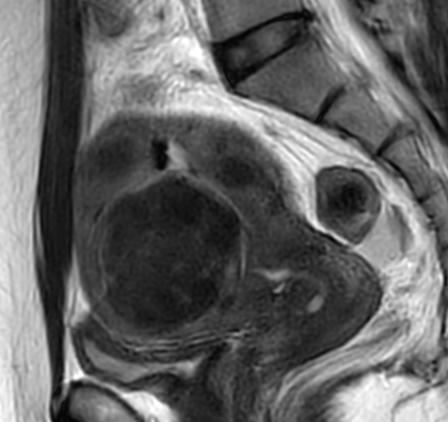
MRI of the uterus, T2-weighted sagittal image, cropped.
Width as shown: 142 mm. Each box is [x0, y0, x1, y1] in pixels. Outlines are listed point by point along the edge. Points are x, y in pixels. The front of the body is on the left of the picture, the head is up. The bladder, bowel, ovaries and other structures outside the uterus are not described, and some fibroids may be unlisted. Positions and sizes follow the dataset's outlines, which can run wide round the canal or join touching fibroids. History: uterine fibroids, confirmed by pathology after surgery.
The plane lies along the endocervical canal and up the endometrial canal. Anteverted uterus. Size of the uterus in this plane: 10.2 x 7.8 cm, leiomyomas included. At least four leiomyomas are seen. Leiomyoma 1: 5.2 x 4.1 cm, transmural (submucosal/subserosal), in the anterior uterine body, T2 hypointense to the myometrium. Leiomyoma 2: 1.6 x 1.0 cm, intramural, in the posterior uterine body, T2 hypointense to the myometrium. Leiomyoma 3: 1.2 x 0.9 cm, in the anterior fundus, T2 hypointense to the myometrium. Leiomyoma 4: 1.1 x 0.8 cm, submucosal. Leiomyoma 1 takes up nearly the full thickness of the myometrium, from endometrium to serosa.
The uterus with any fibroids lies at box [75, 113, 368, 359].
The endocervical canal occupies outline 284,267 291,269 294,273 304,271 324,283 325,295 318,308 314,311 307,310 308,304 319,291 314,281 302,277 283,277 278,280 271,280 259,273 250,271 259,269 273,271.
The endometrium occupies box [165, 141, 187, 170].
Leiomyoma 1 occupies box [97, 177, 233, 337].
Leiomyoma 2 occupies box [215, 155, 265, 185].
Leiomyoma 3 occupies box [97, 138, 129, 167].
Leiomyoma 4 occupies box [150, 136, 169, 169].